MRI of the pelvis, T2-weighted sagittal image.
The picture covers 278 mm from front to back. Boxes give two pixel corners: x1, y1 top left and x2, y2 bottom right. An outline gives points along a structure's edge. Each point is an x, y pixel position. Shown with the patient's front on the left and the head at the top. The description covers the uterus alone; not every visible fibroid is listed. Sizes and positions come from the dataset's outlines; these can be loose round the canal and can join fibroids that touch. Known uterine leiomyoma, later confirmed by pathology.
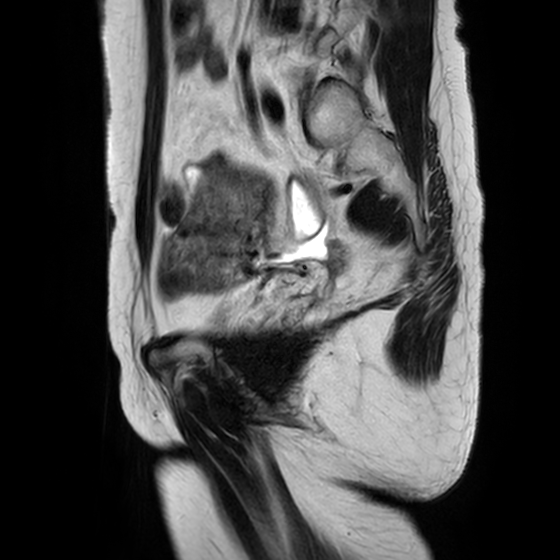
Findings: This image runs through the lateral part of the uterus. This slice shows at least two myomas. Myoma 1: 2.4 x 1.4 cm, heterogeneous T2 signal. Myoma 2: 1.3 x 1.0 cm, intramural/subserosal, T2 hypointense to the myometrium.
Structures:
- Whole uterus: box x1=156 y1=169 x2=275 y2=298
- Myoma 1: box x1=159 y1=181 x2=184 y2=228
- Myoma 2: box x1=160 y1=272 x2=178 y2=297
Impression: Multiple uterine myomas, the largest 2.4 x 1.4 cm in this plane.